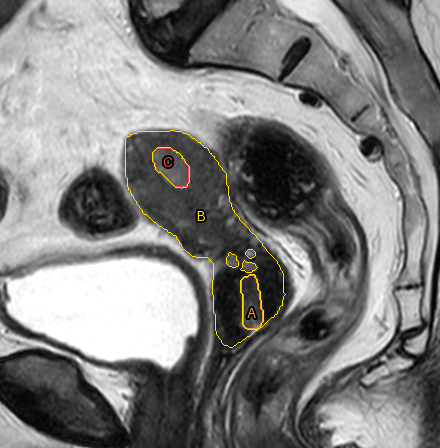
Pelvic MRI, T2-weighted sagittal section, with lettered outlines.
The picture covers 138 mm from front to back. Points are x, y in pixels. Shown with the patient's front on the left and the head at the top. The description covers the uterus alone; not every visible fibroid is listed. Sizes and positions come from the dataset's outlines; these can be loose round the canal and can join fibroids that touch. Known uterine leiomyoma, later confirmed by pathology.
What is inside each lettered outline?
A: endocervical canal
B: myometrium and cervical stroma
C: endometrial canal
The plane lies through the endometrial and endocervical canals. The uterus is anteverted. There are nabothian cysts, up to 5 mm.